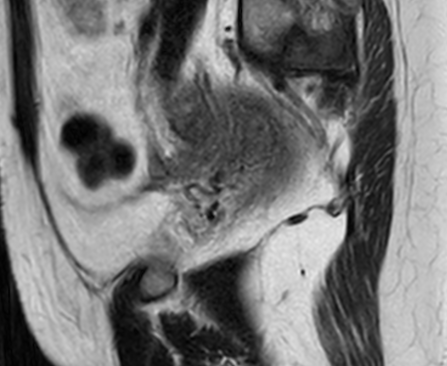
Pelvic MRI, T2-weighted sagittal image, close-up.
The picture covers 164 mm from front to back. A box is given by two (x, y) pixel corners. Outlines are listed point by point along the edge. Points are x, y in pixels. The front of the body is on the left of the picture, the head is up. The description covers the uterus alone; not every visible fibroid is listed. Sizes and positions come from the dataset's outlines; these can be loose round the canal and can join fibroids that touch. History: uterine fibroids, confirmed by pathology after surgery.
This image runs through the lateral part of the uterus, away from the endometrium.
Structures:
- Uterus with any fibroids: box (165, 86)-(307, 209)